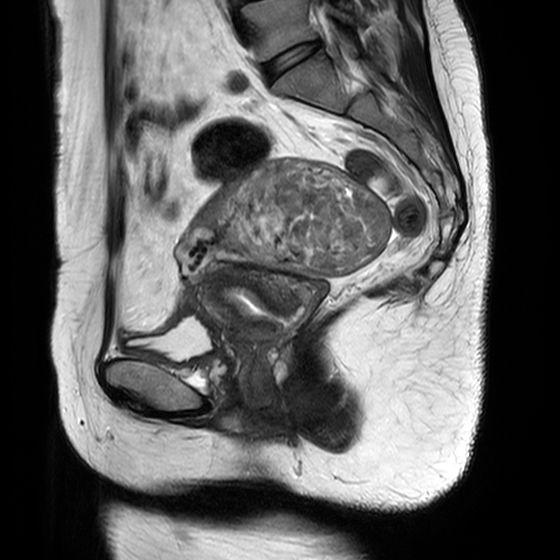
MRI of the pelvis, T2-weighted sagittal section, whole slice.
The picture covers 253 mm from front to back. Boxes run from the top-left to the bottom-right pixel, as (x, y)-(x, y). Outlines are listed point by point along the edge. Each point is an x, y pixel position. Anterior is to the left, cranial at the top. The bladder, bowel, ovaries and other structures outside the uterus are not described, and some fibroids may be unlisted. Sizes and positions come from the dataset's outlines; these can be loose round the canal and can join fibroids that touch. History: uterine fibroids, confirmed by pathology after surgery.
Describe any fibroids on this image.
There is a 7.7 x 5.2 cm fibroid. It is of intermediate signal on T2.
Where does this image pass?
This image runs through the cervix and its canal but beside the endometrium.
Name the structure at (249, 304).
Endocervical canal.
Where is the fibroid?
Box (221, 158)-(390, 273).